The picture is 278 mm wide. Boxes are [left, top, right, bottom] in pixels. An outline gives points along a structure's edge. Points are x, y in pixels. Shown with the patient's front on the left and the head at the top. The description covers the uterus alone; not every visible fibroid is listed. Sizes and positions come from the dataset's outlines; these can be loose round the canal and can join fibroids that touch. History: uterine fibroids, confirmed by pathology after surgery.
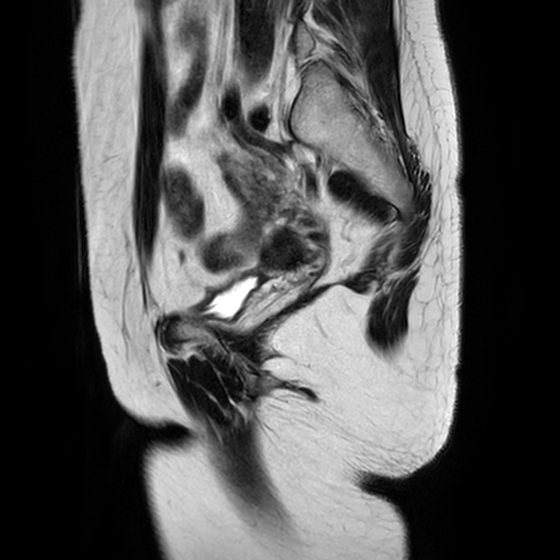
MRI of the pelvis, T2-weighted sagittal section, full field of view.
The plane lies through fibroid tissue at the edge of the uterus. A myoma measures 22 x 18 mm. On T2 it is hypointense relative to the myometrium.
[{"name": "myoma", "at": "outline 285,228 298,240 301,247 301,255 294,265 290,267 274,268 263,263 261,256 271,244 273,236"}]